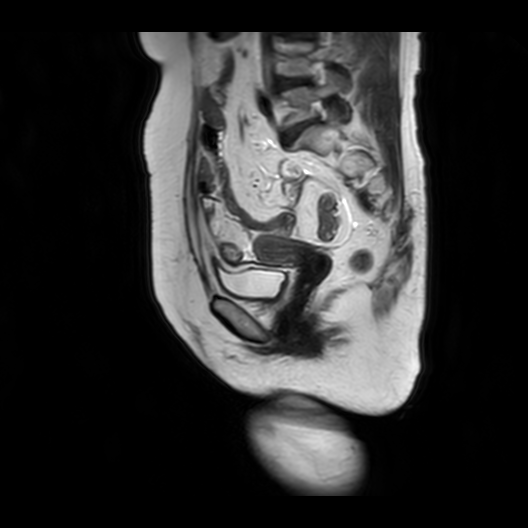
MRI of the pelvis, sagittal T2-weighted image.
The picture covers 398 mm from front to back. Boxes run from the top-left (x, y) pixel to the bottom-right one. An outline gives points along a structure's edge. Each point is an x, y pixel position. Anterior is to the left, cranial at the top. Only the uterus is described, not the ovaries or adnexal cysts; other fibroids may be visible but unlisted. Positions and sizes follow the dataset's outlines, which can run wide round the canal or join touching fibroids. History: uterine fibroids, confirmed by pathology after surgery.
This image runs through the endometrial canal. A leiomyoma measures 6 x 3 mm.
The whole uterus is seen at outline 262,234 309,243 331,258 331,266 315,283 303,284 300,281 302,269 295,261 274,262 258,258 253,251 253,243.
The endometrial canal lies at outline 265,248 268,249 277,249 278,248 298,248 300,249 303,253 297,249 293,249 292,250 264,250.
The leiomyoma is seen at box (267, 255) to (273, 259).